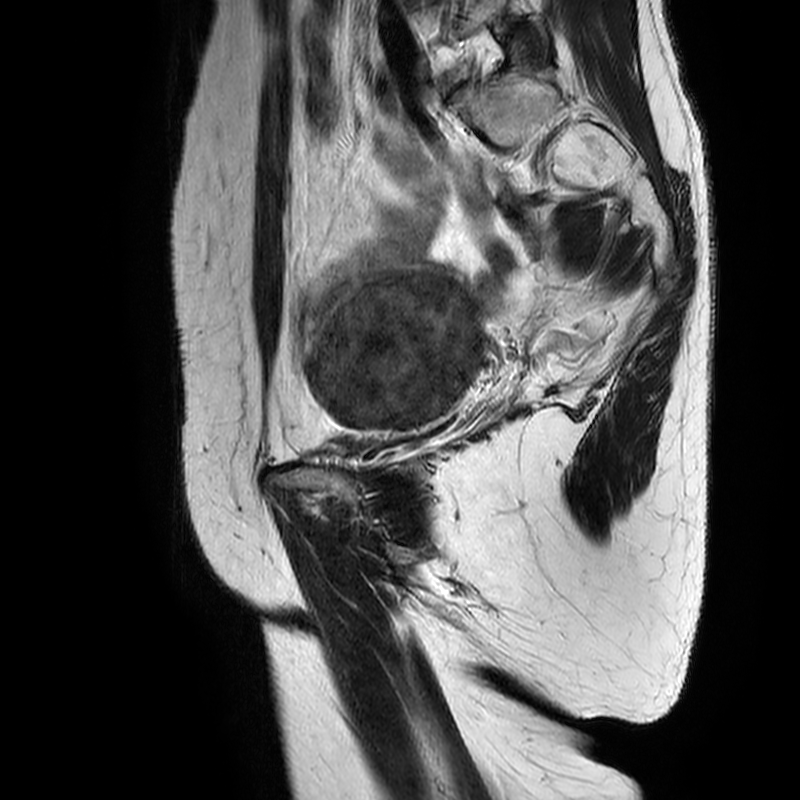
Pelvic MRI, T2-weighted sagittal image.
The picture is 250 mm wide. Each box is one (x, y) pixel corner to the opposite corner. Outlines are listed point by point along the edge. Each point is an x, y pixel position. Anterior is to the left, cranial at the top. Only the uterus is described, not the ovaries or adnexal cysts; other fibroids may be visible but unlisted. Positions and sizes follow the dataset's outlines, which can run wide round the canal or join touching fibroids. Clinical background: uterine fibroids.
The plane lies through fibroid tissue at the edge of the uterus. There is a 60 x 45 mm fibroid.